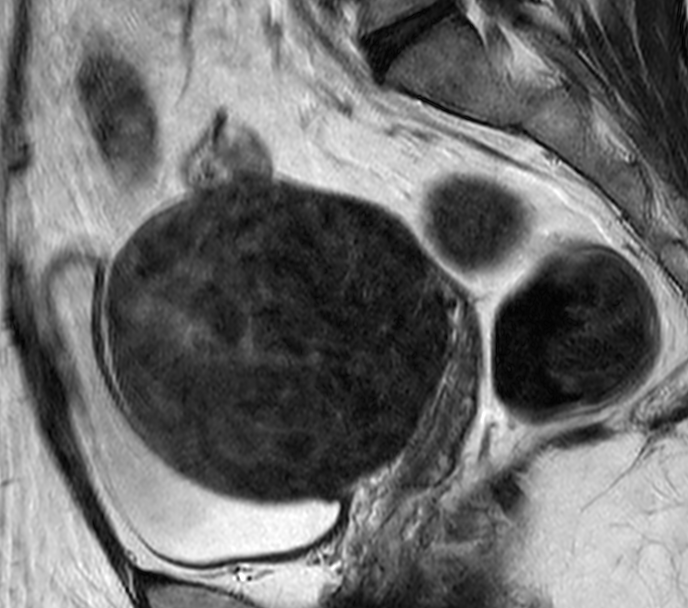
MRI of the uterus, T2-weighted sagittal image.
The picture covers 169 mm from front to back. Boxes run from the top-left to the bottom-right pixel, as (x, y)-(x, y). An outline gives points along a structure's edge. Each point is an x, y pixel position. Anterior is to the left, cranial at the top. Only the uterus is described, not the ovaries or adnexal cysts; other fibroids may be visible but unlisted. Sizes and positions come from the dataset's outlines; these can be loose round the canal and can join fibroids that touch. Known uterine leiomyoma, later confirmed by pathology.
The slice passes through fibroid tissue at the edge of the uterus. There is an 8.6 x 8.0 cm myoma. On T2 it is hypointense relative to the myometrium.